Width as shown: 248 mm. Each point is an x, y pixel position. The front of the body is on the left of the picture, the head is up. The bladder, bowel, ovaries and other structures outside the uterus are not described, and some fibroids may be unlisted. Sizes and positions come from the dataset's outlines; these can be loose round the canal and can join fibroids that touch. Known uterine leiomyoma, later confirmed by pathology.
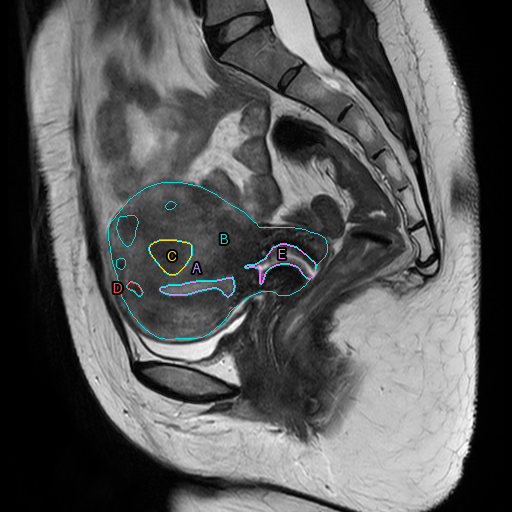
MRI of the uterus, sagittal T2-weighted image, with lettered outlines.
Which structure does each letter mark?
A: endometrial canal
B: myometrium and cervical stroma
C: fibroid 1
D: fibroid 3
E: endocervical canal
The plane lies along the endocervical canal and up the endometrial canal. The uterus is anteverted. This slice shows at least five fibroids. Fibroid 1 at (172, 256): 21 x 17 mm, in the posterior body just below the fundus. Fibroid 2 at (126, 227): 15 x 10 mm, in the posterior fundus. Fibroid 3 at (135, 287): 8 x 5 mm, intramural, at the fundus. Fibroid 4 at (121, 262): 5 x 4 mm, intramural, at the posterior fundus. Fibroid 5 at (170, 205): 5 x 4 mm, intramural, in the posterior body. The endometrium is about 6 mm thick on this image.